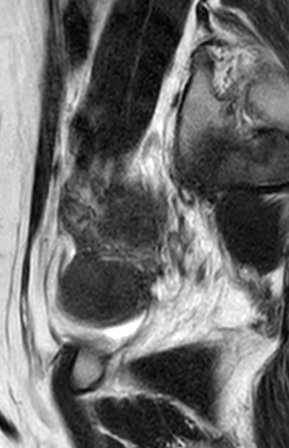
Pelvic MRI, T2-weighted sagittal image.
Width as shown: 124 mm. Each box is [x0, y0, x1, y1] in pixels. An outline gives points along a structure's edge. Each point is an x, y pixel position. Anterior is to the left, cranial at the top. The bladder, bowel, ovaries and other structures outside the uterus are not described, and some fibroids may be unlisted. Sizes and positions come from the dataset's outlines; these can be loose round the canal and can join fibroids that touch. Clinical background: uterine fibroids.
The slice passes through the lateral part of the uterus, away from the endometrium. A 4.2 x 2.9 cm fibroid is seen. It is T2 hypointense to the myometrium.
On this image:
- Uterus: outline 82,170 102,173 119,188 145,195 161,209 162,247 149,281 150,300 123,319 76,319 58,306 61,281 76,255 75,241 59,218 59,201 66,184
- Fibroid: outline 86,261 136,267 149,278 150,300 123,319 76,319 58,306 57,293 61,281